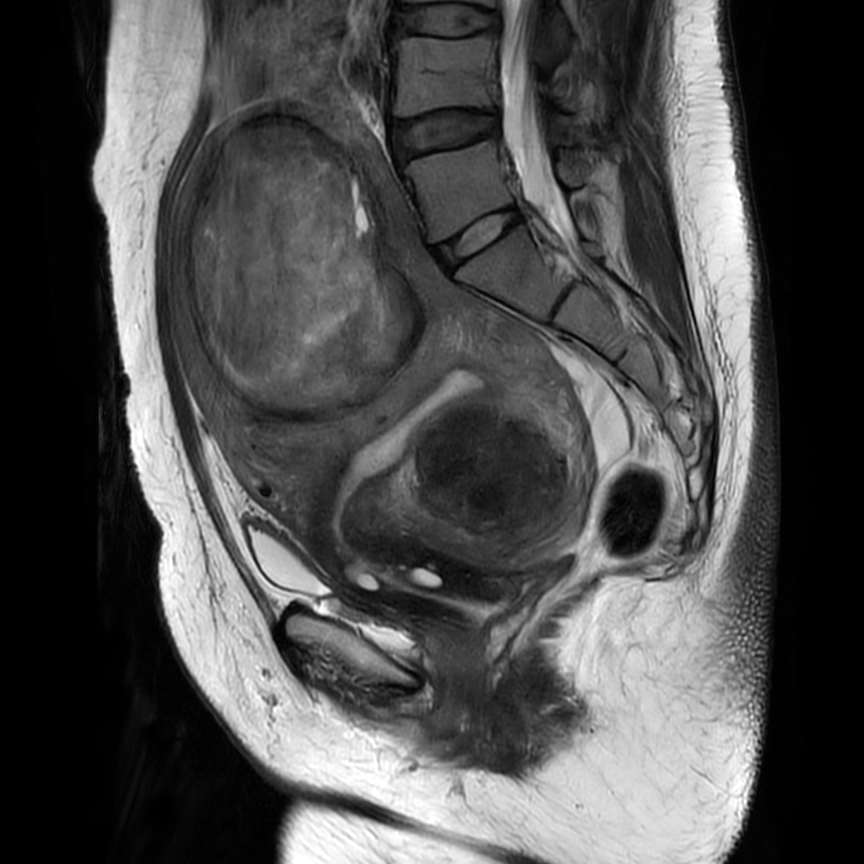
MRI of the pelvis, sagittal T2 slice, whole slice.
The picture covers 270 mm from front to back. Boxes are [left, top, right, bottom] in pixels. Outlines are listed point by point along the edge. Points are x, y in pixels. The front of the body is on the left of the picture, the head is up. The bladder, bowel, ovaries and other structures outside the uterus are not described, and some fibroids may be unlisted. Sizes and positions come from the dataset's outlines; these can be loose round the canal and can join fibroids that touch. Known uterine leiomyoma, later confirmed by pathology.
Findings: This image runs through the endometrial and endocervical canals. Size of the uterus in this plane: 17.8 x 11.3 cm, fibroids included. Two fibroids are recorded on this image. Fibroid 1: 9.8 x 6.8 cm, intramural, reaching the serosa, heterogeneous T2 signal. Fibroid 2: 4.8 x 4.0 cm, in the posterior body, T2 hypointense to the myometrium. At least two nabothian cysts are seen, the largest 1.0 cm.
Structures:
- Whole uterus: outline 291,97 340,100 358,111 434,269 548,347 590,424 596,478 584,529 558,553 514,568 502,602 477,627 427,620 342,589 311,547 250,497 194,397 170,300 171,228 183,178 225,121 260,102
- Endometrial and endocervical canal: outline 456,370 473,373 482,386 427,414 409,432 398,458 354,487 340,531 352,555 389,568 411,586 493,607 484,619 406,593 368,572 351,580 334,528 337,495 354,454 386,434
- Fibroid 1: outline 280,115 316,132 360,173 382,206 386,247 422,312 420,333 369,403 306,423 262,415 242,399 206,343 196,301 194,217 223,143 239,123
- Fibroid 2: outline 470,408 522,418 559,458 561,491 538,523 509,534 471,534 452,525 416,494 413,450 419,439 447,416
- Nabothian cyst 1: box [408, 569, 439, 586]
- Nabothian cyst 2: box [357, 573, 376, 589]
Impression: Multiple uterine fibroids, the largest 9.8 x 6.8 cm in this plane.